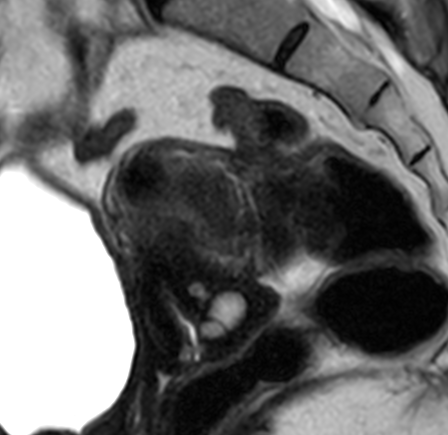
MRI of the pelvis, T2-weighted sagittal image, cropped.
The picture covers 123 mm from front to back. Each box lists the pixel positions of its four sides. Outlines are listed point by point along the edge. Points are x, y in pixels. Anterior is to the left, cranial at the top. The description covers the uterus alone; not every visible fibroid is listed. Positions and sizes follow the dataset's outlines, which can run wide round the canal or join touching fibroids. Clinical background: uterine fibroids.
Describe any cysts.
At least three nabothian cysts are seen, the largest 12 mm.
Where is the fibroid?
Box left=124, top=151, right=168, bottom=201.
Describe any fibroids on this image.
There is a 14 x 13 mm fibroid at (144, 179). It is larger on neighboring slices. On T2 it is hypointense relative to the myometrium.
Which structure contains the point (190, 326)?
Endocervical canal.
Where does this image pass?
This image runs through the endocervical canal, with the endometrium out of plane.